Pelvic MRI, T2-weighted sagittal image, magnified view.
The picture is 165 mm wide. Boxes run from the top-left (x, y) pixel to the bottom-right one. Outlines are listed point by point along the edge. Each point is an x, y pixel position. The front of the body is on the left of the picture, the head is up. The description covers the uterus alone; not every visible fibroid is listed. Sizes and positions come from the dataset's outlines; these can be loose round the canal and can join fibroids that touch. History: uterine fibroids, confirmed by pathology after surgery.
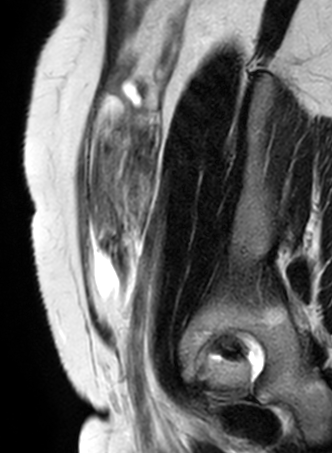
Level: through the lateral part of the uterus.
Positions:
- Uterus with any fibroids: box (92, 108) to (161, 273)